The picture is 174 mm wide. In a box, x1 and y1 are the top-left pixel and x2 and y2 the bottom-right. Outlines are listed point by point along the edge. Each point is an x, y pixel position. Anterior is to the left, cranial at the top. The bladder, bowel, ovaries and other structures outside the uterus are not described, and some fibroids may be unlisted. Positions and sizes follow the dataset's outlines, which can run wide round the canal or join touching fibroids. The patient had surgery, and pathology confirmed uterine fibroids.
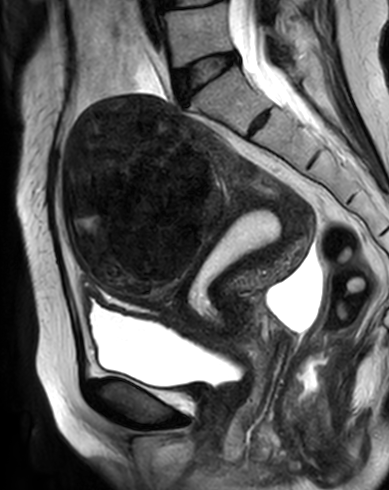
MRI of the pelvis, T2-weighted sagittal section, magnified view.
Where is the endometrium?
Outline 250,210 268,210 273,213 280,223 281,232 279,238 271,244 243,253 209,284 208,300 221,316 224,325 219,326 199,315 188,301 188,295 198,272 222,236 241,214.
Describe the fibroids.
There is a 90 x 73 mm intramural/subserosal fibroid. It lies mostly within the myometrium and has a subserosal part. The distance from it to the endometrium is 4 mm. It is T2 hypointense to the myometrium.
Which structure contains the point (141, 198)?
Fibroid.
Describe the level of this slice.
This image runs through the endometrial canal.
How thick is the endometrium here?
The endometrium is about 15 mm thick on this image.